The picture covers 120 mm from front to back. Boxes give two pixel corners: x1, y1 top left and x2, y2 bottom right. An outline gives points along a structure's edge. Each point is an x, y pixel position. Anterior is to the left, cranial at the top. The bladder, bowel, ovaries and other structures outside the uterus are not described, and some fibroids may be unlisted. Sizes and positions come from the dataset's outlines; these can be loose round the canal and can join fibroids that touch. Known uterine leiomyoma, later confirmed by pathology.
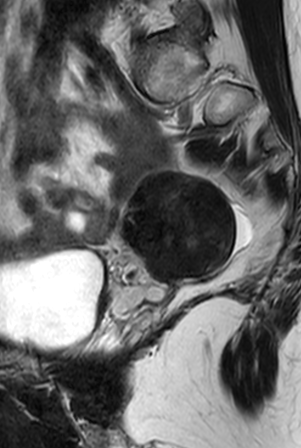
MRI of the pelvis, sagittal T2-weighted image, close-up.
The plane lies through fibroid tissue at the edge of the uterus. A myoma measures 46 x 44 mm. It is hypointense to the myometrium on T2.
Myoma: box x1=124 y1=172 x2=235 y2=281.